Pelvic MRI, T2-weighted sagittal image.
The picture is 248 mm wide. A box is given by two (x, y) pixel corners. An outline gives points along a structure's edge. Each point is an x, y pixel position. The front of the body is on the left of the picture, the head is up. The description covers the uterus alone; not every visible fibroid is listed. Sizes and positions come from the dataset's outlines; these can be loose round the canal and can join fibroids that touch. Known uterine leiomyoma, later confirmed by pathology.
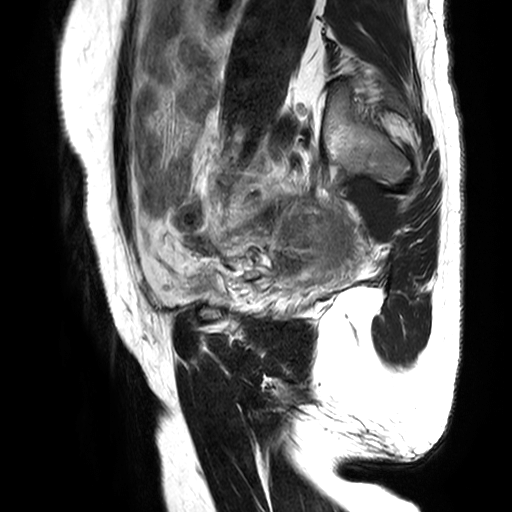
This image runs through the lateral part of the uterus, away from the endometrium.
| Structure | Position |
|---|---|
| uterus | box (269, 201)-(359, 287) |